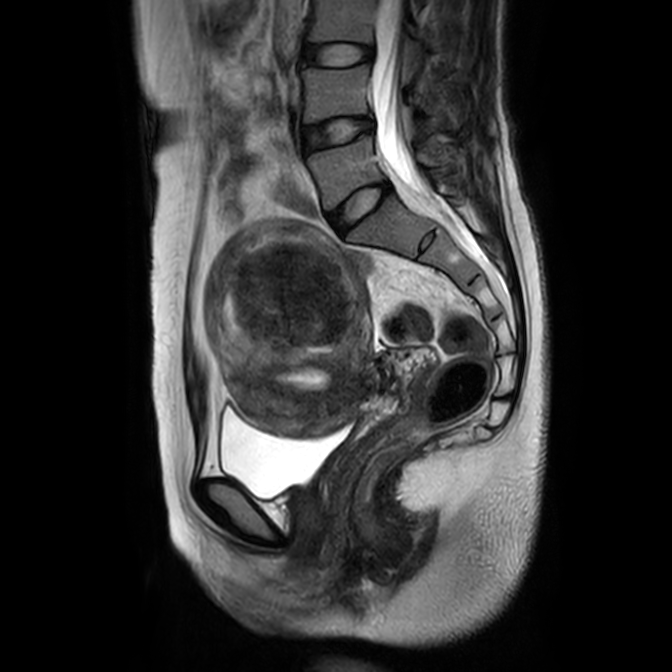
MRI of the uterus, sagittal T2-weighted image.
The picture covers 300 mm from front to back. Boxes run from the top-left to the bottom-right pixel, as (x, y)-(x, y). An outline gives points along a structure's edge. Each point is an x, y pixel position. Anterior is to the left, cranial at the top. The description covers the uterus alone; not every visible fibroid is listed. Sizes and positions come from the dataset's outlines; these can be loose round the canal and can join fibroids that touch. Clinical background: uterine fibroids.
This image runs through the body of the uterus and its endometrium. There is a 6.0 x 5.2 cm fibroid in the posterior body and fundus. On T2 it is hypointense relative to the myometrium. Endometrial thickness is about 8 mm here.
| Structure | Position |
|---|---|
| uterus | outline (264, 221) (313, 222) (330, 232) (356, 262) (375, 346) (406, 374) (359, 422) (344, 422) (327, 434) (308, 438) (275, 432) (245, 414) (217, 373) (204, 329) (206, 272) (231, 232) |
| endometrial canal | outline (310, 368) (326, 368) (329, 374) (329, 383) (324, 392) (300, 391) (270, 381) (272, 377) (278, 375) |
| fibroid | outline (262, 237) (289, 237) (317, 248) (348, 279) (350, 321) (327, 347) (300, 352) (258, 345) (232, 320) (227, 304) (232, 262) |